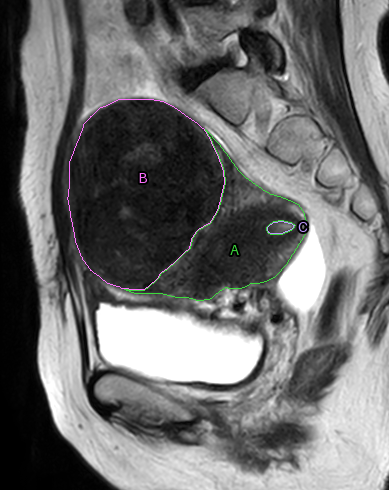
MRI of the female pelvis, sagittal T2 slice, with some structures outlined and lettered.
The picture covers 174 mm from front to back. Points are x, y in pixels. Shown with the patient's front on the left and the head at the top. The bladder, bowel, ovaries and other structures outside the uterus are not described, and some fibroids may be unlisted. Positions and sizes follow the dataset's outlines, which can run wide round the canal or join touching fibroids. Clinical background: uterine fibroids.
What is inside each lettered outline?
A: myometrium
B: fibroid
C: endometrial canal
The slice passes through the endometrial canal. There is an 86 x 70 mm fibroid. It is T2 hypointense to the myometrium.